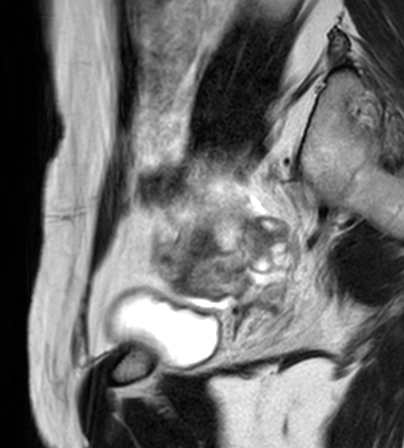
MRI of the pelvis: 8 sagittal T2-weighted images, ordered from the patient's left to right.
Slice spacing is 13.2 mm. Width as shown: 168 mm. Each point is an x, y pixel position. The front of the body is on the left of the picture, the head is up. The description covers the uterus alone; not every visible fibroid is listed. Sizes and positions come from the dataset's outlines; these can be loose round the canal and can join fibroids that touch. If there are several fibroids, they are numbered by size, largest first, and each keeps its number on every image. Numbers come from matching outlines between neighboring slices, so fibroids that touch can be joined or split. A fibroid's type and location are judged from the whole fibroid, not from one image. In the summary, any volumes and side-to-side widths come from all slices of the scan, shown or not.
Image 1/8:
The plane lies through the left lateral part of the uterus, away from the endometrium.
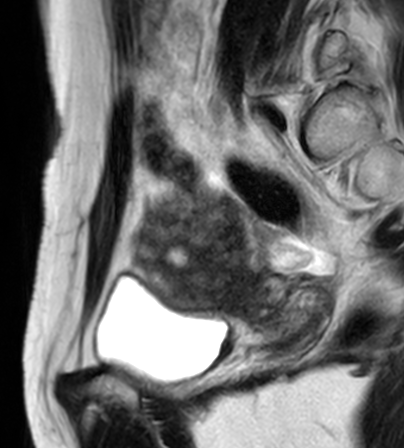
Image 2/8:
The plane lies through the endometrial canal.
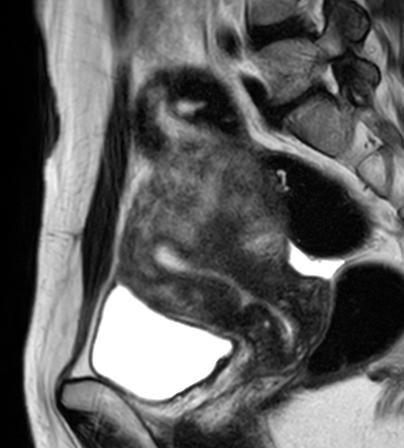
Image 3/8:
Level: along the endocervical canal and up the endometrial canal. At least three fibroids are seen. Fibroid 1 at (244, 179): 1.5 x 1.4 cm, in the posterior uterine body. Fibroid 2 at (180, 196): 2.4 x 1.4 cm, intramural, in the posterior body just below the fundus. Fibroid 3 at (225, 228): 2.1 x 1.8 cm, intramural, in the posterior body, T2 hypointense to the myometrium.
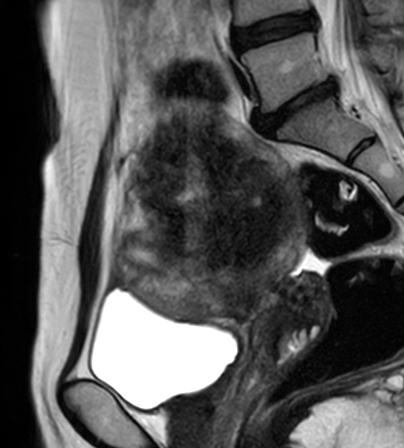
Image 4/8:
Level: through the myometrium, at the margin of the endometrial canal. One fibroid is recorded on this image. Fibroid 1 at (213, 208): 7.7 x 6.0 cm, intramural/subserosal, in the posterior body, T2 hypointense to the myometrium.
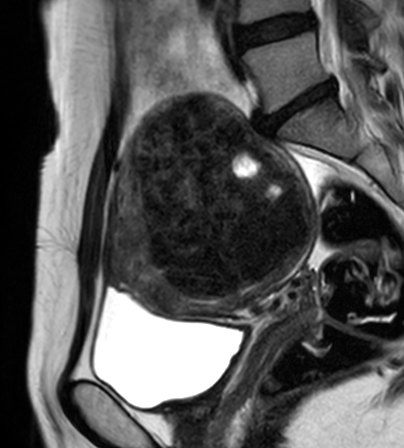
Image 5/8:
The slice passes through the right lateral part of the uterus. One fibroid is recorded on this image. Fibroid 1 at (220, 211): 8.4 x 7.0 cm, intramural/subserosal, in the posterior uterine body, T2 hypointense to the myometrium.
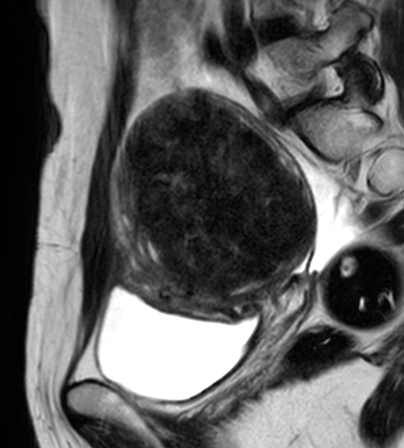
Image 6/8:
The plane lies through the right lateral part of the uterus. One fibroid is recorded on this image. Fibroid 1 at (224, 212): 8.4 x 7.1 cm, intramural/subserosal, in the posterior uterine body, T2 hypointense to the myometrium.
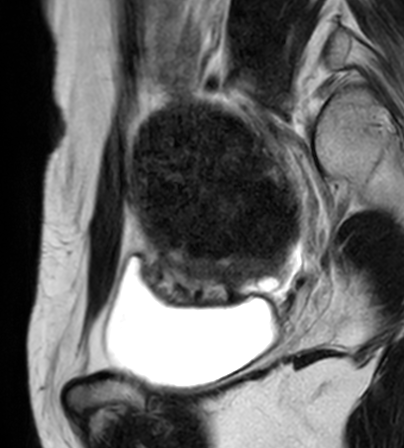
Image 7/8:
The plane lies through the right lateral part of the uterus. One fibroid is recorded on this image. Fibroid 1 at (203, 184): 8.0 x 6.6 cm, intramural/subserosal, in the posterior body, T2 hypointense to the myometrium.
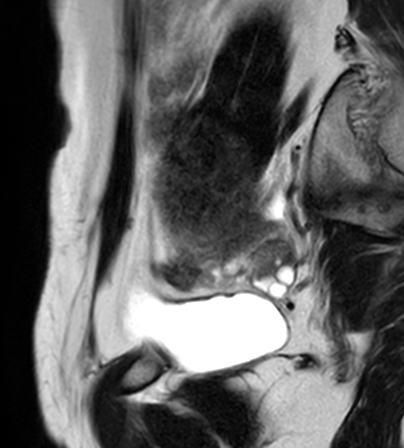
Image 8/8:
Level: through the right lateral part of the uterus, away from the endometrium. At least one fibroid is seen. Fibroid 1 at (206, 180): 4.6 x 4.0 cm, in the posterior uterine body, T2 hypointense to the myometrium.
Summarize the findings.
Uterine size with any fibroids: about 11.0 x 7.8 x 10.6 cm, 430 mL. Three fibroids are numbered. Fibroid 1, the largest (image 5): 8.4 x 7.0 x 7.3 cm, intramural/subserosal, in the posterior body, T2 hypointense to the myometrium. Fibroid 2 (image 3): 2.4 x 1.4 cm, intramural, high in the posterior body, near the fundus. Fibroid 3 (image 3): 2.1 x 1.8 cm, intramural, in the posterior body, T2 hypointense to the myometrium. Total fibroid volume is about 228 mL. The diagnosis of leiomyoma was confirmed by pathology.